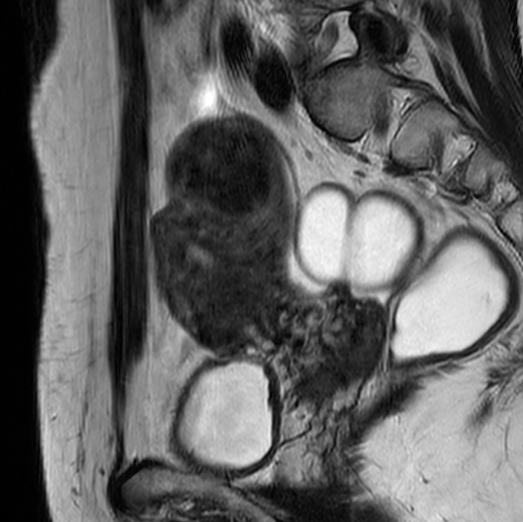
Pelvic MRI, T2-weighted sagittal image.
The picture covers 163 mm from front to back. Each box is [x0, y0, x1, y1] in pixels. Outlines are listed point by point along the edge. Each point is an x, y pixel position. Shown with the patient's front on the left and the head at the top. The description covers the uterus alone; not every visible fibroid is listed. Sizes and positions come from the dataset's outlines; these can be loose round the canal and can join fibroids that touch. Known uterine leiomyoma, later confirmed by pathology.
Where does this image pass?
Level: through the endometrial canal.
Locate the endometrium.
Box [186, 242, 215, 269].
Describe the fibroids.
At least two myomas are seen. Myoma 1 at (224, 169): 3.2 x 2.7 cm, intramural/subserosal, in the posterior fundus. Myoma 2 at (212, 337): 1.4 x 0.8 cm, intramural/subserosal, in the anterior body just above the isthmus. Both are T2 hypointense to the myometrium. Myoma 1 lies mostly within the myometrium and has a subserosal part. The distance from myoma 1 to the endometrium is 12 mm.